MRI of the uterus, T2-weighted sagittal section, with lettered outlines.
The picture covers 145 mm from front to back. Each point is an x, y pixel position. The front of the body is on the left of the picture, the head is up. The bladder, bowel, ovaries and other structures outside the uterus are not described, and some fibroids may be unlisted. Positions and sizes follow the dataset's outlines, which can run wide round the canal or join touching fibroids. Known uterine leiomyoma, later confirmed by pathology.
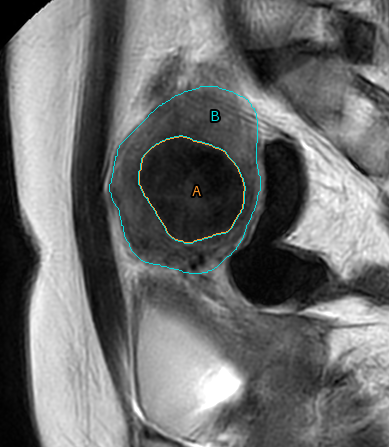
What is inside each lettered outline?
A: leiomyoma
B: myometrium
The slice passes through the lateral part of the uterus, away from the endometrium. A 4.2 x 3.7 cm intramural leiomyoma is seen. It is hypointense to the myometrium on T2.